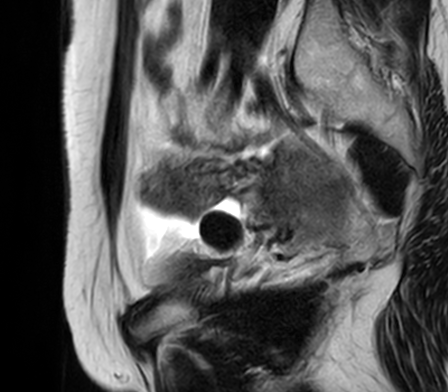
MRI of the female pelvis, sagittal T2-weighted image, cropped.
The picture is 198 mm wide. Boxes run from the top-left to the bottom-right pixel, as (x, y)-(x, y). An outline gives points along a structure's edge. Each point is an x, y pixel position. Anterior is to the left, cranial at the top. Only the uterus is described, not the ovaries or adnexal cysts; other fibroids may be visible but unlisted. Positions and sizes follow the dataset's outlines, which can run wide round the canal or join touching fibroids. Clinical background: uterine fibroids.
This image runs through the lateral part of the uterus, away from the endometrium. A 5.2 x 4.2 cm fibroid is seen. This slice cuts it off-center. It is about isointense to the myometrium on T2.